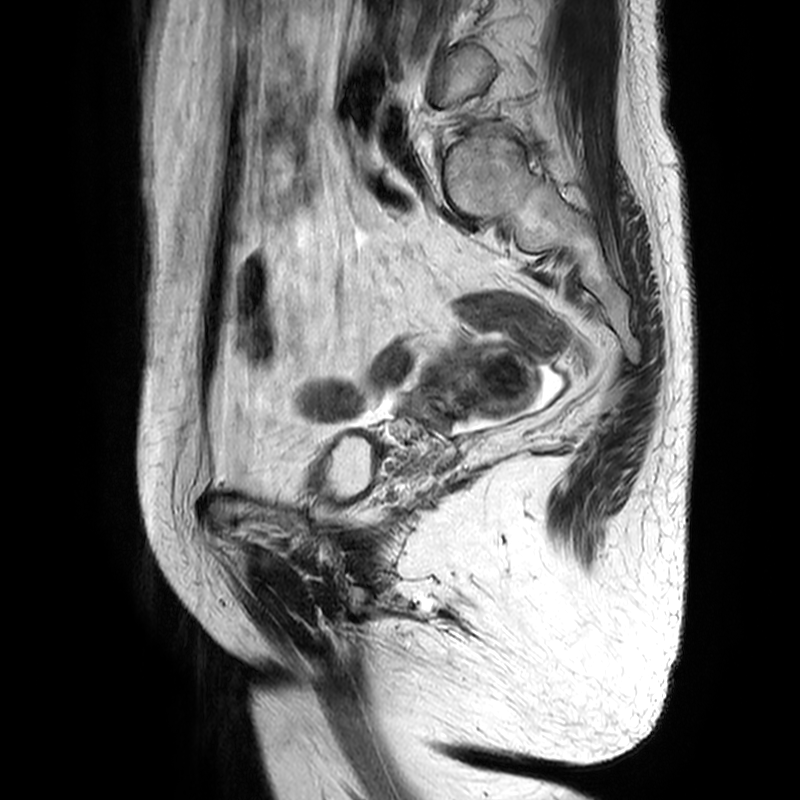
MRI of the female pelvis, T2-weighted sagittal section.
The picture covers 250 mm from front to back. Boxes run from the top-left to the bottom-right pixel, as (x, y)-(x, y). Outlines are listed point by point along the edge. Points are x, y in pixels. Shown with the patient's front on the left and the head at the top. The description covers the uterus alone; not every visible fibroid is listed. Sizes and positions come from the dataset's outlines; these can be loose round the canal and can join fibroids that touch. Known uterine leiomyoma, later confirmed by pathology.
The slice passes through the lateral part of the uterus.
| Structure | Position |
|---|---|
| uterus with any fibroids | outline (475, 343) (504, 344) (534, 365) (536, 389) (523, 408) (502, 417) (472, 416) (449, 433) (398, 412) (398, 398) (419, 383) (426, 362) |